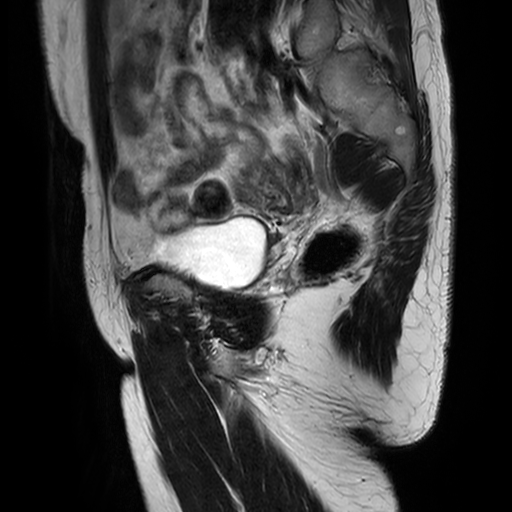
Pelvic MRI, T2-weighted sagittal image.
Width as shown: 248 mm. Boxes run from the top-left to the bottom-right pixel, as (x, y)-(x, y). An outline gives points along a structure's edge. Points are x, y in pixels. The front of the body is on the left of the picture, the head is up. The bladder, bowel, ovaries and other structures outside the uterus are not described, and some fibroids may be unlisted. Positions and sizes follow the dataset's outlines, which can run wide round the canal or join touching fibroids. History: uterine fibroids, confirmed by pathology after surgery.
The slice passes through fibroid tissue at the edge of the uterus. A 2.0 x 1.9 cm leiomyoma is seen at (211, 198). It is hypointense to the myometrium on T2.